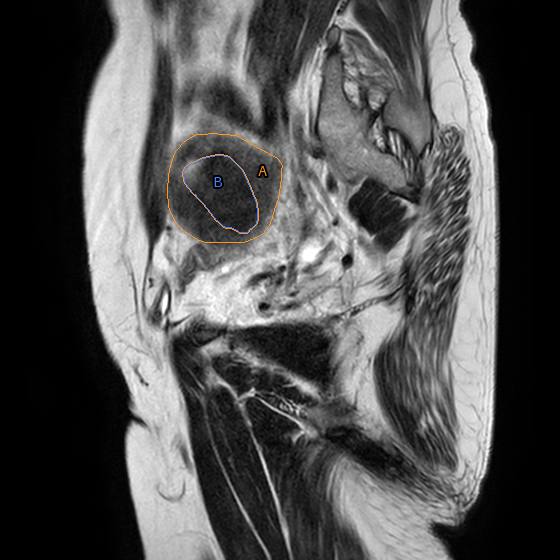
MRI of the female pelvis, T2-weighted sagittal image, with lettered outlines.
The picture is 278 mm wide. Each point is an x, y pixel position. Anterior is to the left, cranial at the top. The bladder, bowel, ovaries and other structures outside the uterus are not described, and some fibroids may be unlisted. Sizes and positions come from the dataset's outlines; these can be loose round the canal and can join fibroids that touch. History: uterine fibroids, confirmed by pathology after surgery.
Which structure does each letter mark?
A: myometrium
B: leiomyoma
Level: through the lateral part of the uterus. A leiomyoma measures 45 x 29 mm.